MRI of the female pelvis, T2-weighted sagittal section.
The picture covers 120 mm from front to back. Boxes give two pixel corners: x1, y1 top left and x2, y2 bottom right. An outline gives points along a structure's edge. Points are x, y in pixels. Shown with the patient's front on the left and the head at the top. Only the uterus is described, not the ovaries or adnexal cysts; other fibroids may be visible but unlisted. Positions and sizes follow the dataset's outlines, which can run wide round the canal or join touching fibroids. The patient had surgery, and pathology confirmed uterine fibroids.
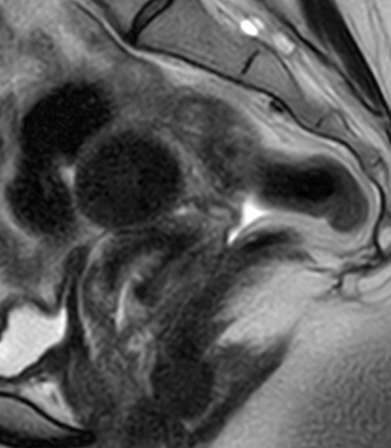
Findings: The slice passes through the cervix and its canal but beside the endometrium. A 34 x 30 mm intramural/subserosal myoma is seen. It lies mostly within the myometrium and has a subserosal part. It is T2 hypointense to the myometrium.
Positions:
- Whole uterus: outline 199,94 222,99 256,125 264,183 242,198 240,219 224,229 217,263 199,280 136,316 86,311 84,276 112,233 78,203 75,165 83,143 115,118 152,117
- Endocervical canal: outline 141,246 148,253 162,248 169,251 157,259 161,264 154,266 149,276 144,274 143,280 133,290 138,301 149,306 136,316 112,311 114,300 109,295 117,287 118,272 123,264 130,264 141,251
- Myoma: outline 127,130 141,130 174,149 182,193 178,203 143,219 114,222 84,208 78,190 80,165 96,138 106,140
Impression: Intramural/subserosal uterine myoma, 34 x 30 mm in this plane.